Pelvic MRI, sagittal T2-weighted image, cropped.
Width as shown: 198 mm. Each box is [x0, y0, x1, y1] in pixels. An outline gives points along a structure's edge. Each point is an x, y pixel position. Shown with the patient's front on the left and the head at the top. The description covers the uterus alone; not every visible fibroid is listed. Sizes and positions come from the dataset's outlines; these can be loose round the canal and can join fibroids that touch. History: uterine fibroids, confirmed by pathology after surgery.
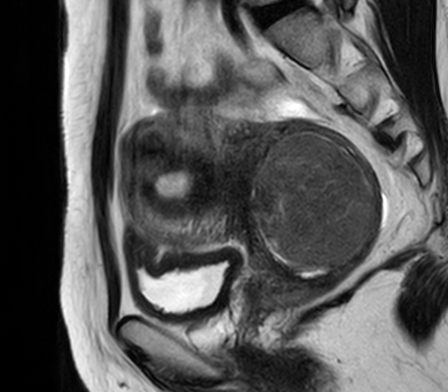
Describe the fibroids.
At least two myomas are seen. Myoma 1 at (312, 200): 66 x 58 mm, in the posterior uterine body. Myoma 2 at (151, 141): 13 x 10 mm, intramural, in the posterior fundus, T2 hypointense to the myometrium.
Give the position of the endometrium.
Box [153, 170, 190, 198].
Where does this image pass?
This image runs through the body of the uterus and its endometrium.